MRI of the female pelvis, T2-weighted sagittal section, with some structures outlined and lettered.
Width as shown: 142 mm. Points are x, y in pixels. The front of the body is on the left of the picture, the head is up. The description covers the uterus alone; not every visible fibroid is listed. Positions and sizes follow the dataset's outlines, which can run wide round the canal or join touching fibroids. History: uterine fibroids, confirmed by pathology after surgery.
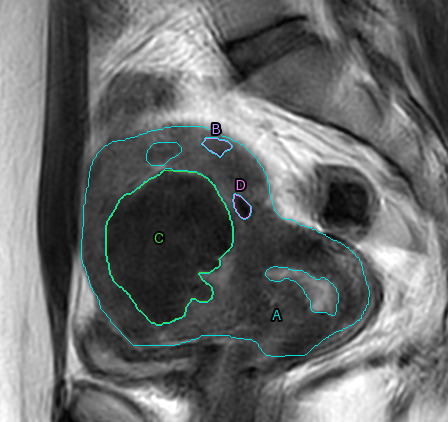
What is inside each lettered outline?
A: myometrium and cervical stroma
B: myoma 3
C: myoma 1
D: myoma 4
Level: through the cervix and its canal but beside the endometrium. This slice shows at least four myomas. Myoma 1 at (158, 239): 50 x 40 mm, T2 hypointense to the myometrium. Myoma 2 at (158, 154): 12 x 7 mm, T2 isointense to the myometrium. Myoma 3 at (216, 146): 10 x 6 mm, intramural. Myoma 4 at (240, 205): 9 x 5 mm, intramural.